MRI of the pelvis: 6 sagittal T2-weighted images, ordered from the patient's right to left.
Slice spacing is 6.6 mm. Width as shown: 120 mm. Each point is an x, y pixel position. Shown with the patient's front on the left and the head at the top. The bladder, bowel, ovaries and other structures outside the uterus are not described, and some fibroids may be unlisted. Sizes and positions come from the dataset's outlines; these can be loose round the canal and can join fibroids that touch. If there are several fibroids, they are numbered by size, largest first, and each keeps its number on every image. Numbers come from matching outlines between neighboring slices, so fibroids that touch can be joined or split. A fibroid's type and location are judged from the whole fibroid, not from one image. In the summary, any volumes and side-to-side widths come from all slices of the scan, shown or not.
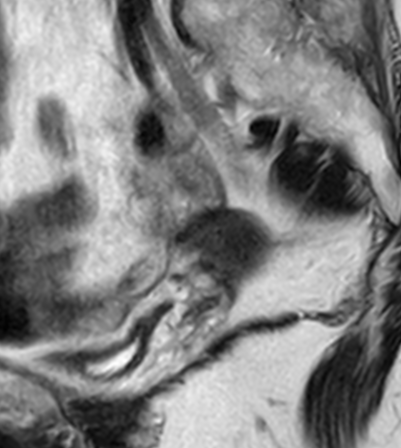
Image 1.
This image runs through the right lateral part of the uterus.
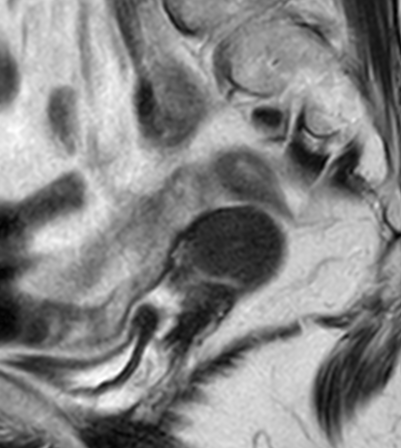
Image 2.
Level: through the edge of the endometrial canal.
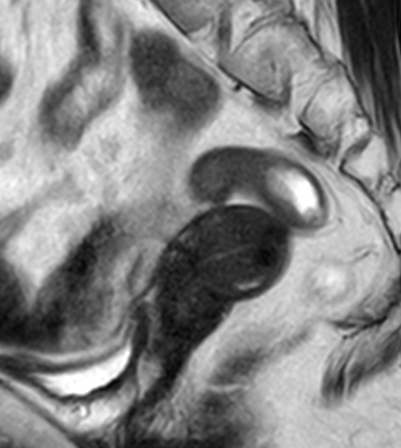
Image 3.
The plane lies through the endometrial canal. At least two fibroids are seen. Fibroid 1 at (278, 233): 9 x 8 mm, intramural/subserosal. Fibroid 2 at (266, 256): 9 x 8 mm.
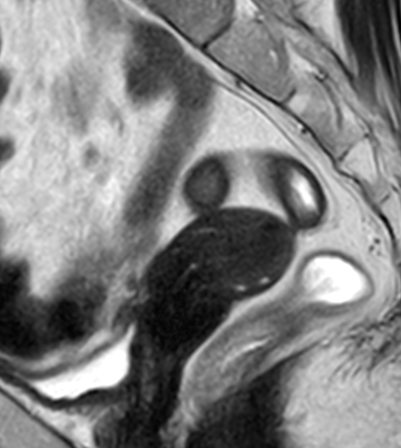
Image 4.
Level: through the canal at the isthmus. Two fibroids are recorded on this image. Fibroid 1 at (271, 226): 8 x 6 mm, intramural/subserosal. Fibroid 3 at (281, 251): 7 x 4 mm, intramural/subserosal. Fibroid 1 bulges the serosal contour.
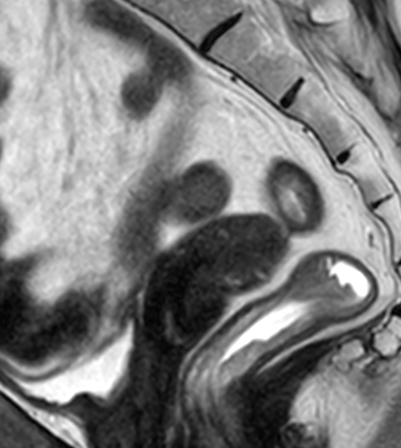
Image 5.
Level: through the endocervical canal, with the endometrium out of plane.
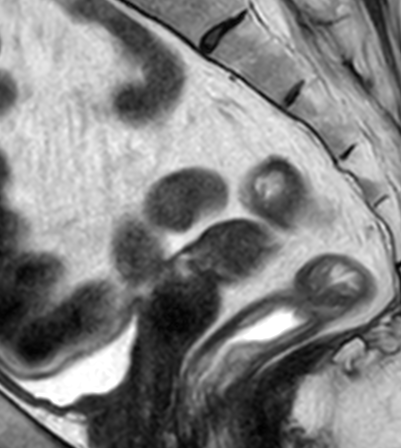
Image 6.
The slice passes through the left lateral part of the uterus.
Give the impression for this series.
There are at least three fibroids. Fibroid 1, the largest (image 3): 9 x 8 mm, intramural/subserosal. Fibroid 2 (image 3): 9 x 8 mm. Fibroid 3 (image 4): 7 x 4 mm, intramural/subserosal. Pathology after surgery confirmed uterine fibroids.